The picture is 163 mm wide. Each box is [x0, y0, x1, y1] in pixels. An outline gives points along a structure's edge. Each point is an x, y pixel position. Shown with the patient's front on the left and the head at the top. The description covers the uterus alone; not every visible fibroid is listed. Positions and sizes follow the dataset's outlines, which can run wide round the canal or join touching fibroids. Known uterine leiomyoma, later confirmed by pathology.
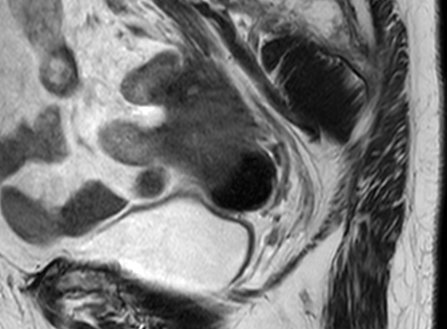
MRI of the pelvis, sagittal T2 slice, magnified view.
Findings: The slice passes through the lateral part of the uterus, away from the endometrium. A subserosal leiomyoma at (248, 186) measures 2.5 x 1.9 cm. It is mostly exophytic. On T2 it is hypointense relative to the myometrium.
Impression: Subserosal uterine leiomyoma, 2.5 x 1.9 cm in this plane.